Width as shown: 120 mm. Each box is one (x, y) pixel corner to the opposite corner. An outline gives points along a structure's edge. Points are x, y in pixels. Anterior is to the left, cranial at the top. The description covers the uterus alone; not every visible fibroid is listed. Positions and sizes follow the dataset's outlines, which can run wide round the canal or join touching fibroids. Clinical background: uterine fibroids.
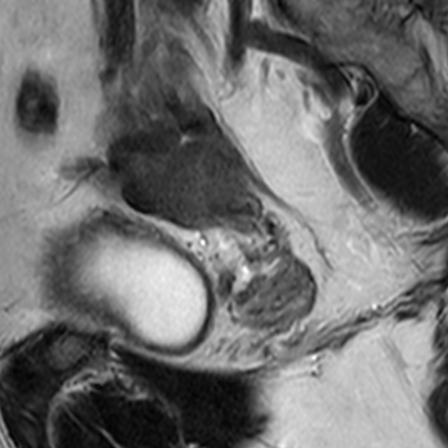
MRI of the pelvis, sagittal T2 slice, close-up.
This image runs through the lateral part of the uterus, away from the endometrium. A 9 x 6 mm fibroid is seen at (135, 195).